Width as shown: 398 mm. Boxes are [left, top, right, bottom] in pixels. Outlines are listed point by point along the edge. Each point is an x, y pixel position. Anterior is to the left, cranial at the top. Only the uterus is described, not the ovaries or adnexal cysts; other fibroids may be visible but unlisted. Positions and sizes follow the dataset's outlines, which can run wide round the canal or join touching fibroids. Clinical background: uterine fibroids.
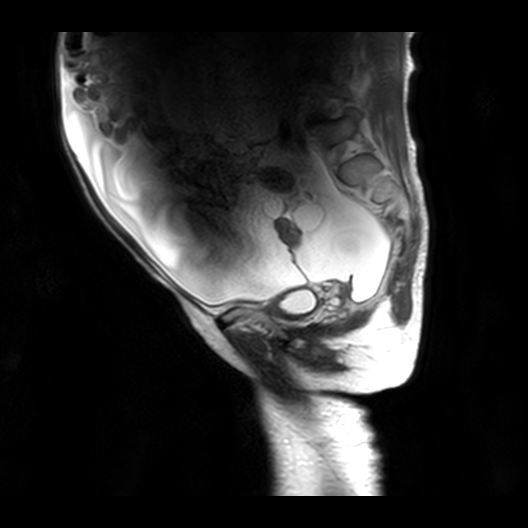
MRI of the uterus, T2-weighted sagittal section, whole slice.
The slice passes through the lateral part of the uterus.
The uterus with any fibroids lies at outline 278,217 288,219 300,230 301,240 299,247 292,248 278,238 277,232 274,228 274,221.